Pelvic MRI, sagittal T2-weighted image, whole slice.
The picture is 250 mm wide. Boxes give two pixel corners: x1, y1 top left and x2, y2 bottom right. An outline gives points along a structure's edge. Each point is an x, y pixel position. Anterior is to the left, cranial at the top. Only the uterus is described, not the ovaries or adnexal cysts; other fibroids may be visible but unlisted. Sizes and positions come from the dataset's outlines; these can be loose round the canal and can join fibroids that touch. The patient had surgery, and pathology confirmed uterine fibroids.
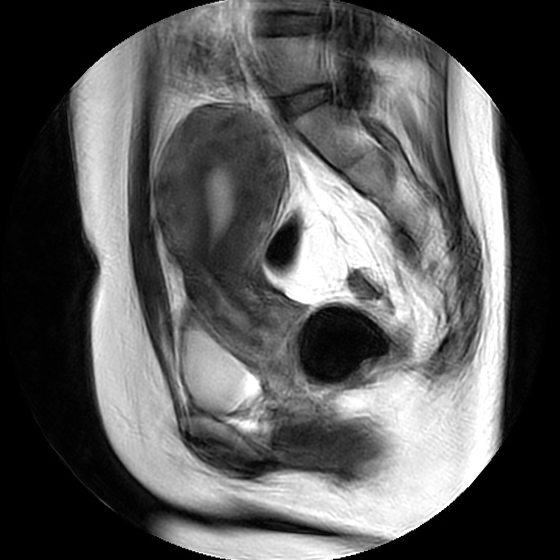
The plane lies along the endocervical canal and up the endometrial canal. Size of the uterus in this plane: 118 x 62 mm. The endometrium is about 10 mm thick on this image.
Uterus with any fibroids: outline 217,104 241,105 258,113 272,126 283,151 281,197 260,265 272,284 307,307 273,359 263,363 234,348 187,298 184,274 163,238 158,211 156,168 166,147 193,109.
The endometrium is seen at outline 216,169 232,171 237,185 237,205 232,223 212,251 212,219 207,197 207,180 209,174.
The endometrial and endocervical canal lies at outline 207,272 234,308 244,311 247,314 248,320 254,325 272,330 274,337 271,341 263,342 245,334 229,318 218,314 219,296 211,287.